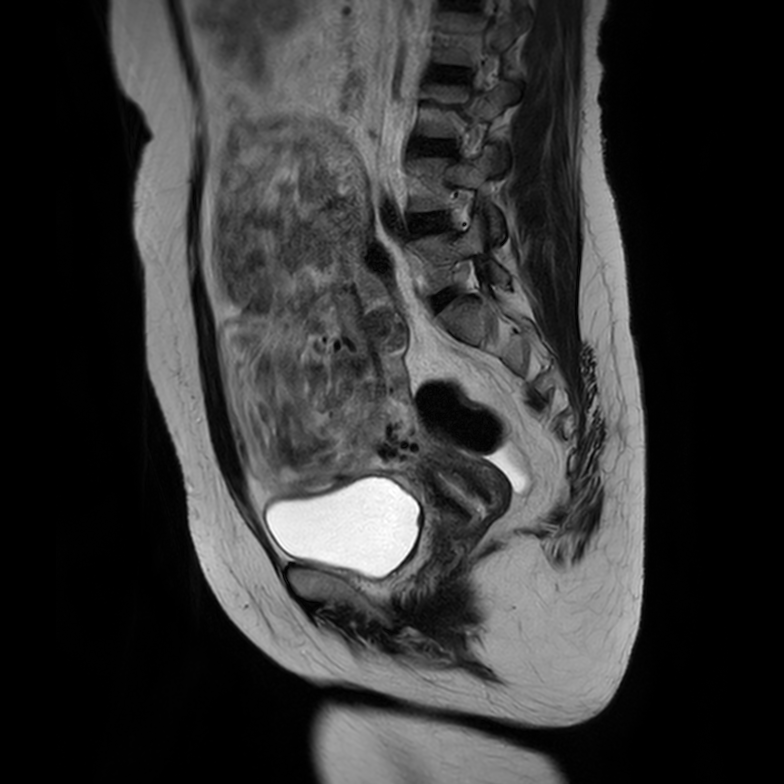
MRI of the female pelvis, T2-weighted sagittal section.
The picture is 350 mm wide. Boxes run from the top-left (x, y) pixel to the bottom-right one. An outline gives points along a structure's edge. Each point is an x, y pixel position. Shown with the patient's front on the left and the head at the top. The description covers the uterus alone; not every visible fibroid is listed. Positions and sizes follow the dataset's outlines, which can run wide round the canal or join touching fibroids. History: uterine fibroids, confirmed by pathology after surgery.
The plane lies through the cervix and its canal but beside the endometrium. A subserosal fibroid measures 17.4 x 10.1 cm. It is mostly exophytic. It has heterogeneous T2 signal.
Whole uterus: box (211, 114) to (503, 536).
Endocervical canal: outline 440,471 455,473 466,484 470,493 481,498 487,505 494,505 493,513 471,531 471,527 468,528 471,514 457,500 442,490 435,475 436,472.
The fibroid is seen at box (211, 114) to (436, 483).